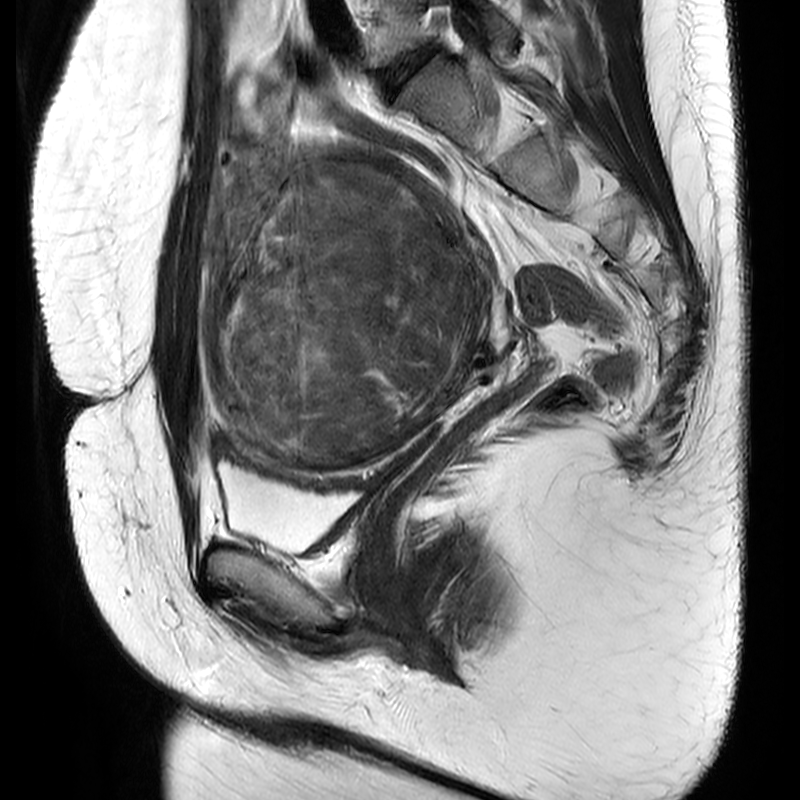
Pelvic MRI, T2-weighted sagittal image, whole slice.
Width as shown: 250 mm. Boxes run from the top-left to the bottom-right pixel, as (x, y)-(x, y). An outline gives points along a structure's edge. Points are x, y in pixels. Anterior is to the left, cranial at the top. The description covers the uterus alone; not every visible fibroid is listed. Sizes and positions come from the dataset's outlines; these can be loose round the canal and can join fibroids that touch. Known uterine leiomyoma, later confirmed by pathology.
Level: through the lateral part of the uterus. A 95 x 77 mm fibroid is seen. It is about isointense to the myometrium on T2.